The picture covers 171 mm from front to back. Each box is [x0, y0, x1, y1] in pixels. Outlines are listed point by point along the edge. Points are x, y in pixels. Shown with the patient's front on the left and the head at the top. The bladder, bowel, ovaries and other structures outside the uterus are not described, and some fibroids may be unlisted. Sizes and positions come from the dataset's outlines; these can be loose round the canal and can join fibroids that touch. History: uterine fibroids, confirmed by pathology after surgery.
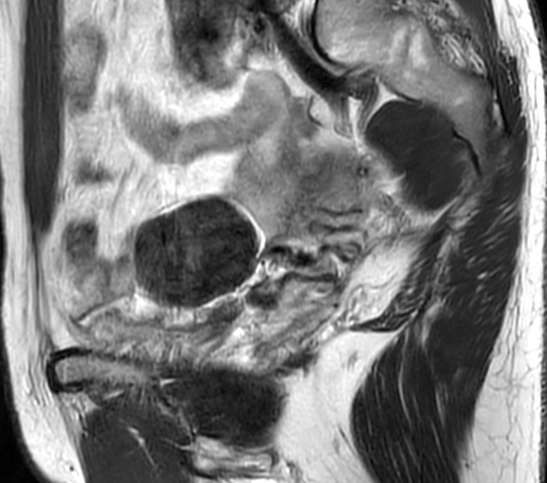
MRI of the female pelvis, T2-weighted sagittal section, close-up.
This image runs through the lateral part of the uterus, away from the endometrium. There is a 40 x 33 mm subserosal fibroid. It is mostly exophytic. On T2 it is hypointense relative to the myometrium.
[{"name": "uterus with any fibroids", "at": "outline 333,151 359,154 376,169 360,225 268,242 245,208 257,239 245,279 189,305 159,302 140,286 135,242 145,221 202,198 231,202 235,188 270,166"}, {"name": "fibroid", "at": "outline 202,198 232,202 242,210 257,239 255,265 245,279 203,302 159,302 138,281 139,227"}]